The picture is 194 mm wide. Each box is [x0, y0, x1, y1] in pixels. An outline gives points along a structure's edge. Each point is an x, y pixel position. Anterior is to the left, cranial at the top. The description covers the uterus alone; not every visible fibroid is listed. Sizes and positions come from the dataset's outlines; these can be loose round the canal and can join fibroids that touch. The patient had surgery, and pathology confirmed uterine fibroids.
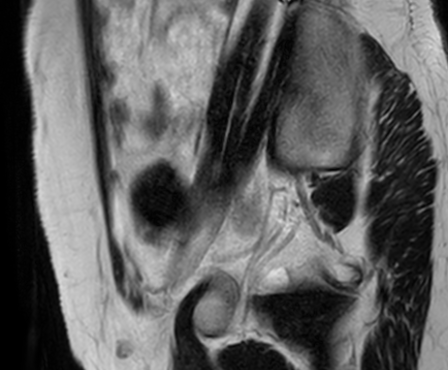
MRI of the female pelvis, T2-weighted sagittal image.
The slice passes through fibroid tissue at the edge of the uterus. A 29 x 25 mm fibroid is seen. It is hypointense to the myometrium on T2.
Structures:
- Fibroid: outline 158,162 169,164 185,185 186,215 180,225 152,225 132,205 133,187 141,172